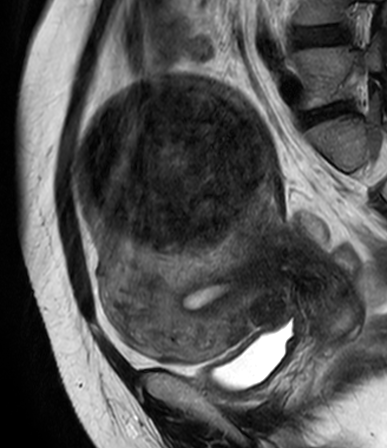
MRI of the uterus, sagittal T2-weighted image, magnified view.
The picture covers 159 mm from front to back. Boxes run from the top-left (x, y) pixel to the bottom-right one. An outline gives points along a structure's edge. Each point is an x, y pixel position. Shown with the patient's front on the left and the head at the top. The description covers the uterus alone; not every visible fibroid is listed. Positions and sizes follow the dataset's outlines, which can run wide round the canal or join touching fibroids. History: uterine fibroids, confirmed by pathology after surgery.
Level: through the body of the uterus and its endometrium. This slice shows at least two leiomyomas. Leiomyoma 1 at (182, 148): 72 x 70 mm, intramural. Leiomyoma 2 at (266, 309): 16 x 12 mm, intramural/subserosal, in the anterior body just above the isthmus. Both are T2 hypointense to the myometrium.